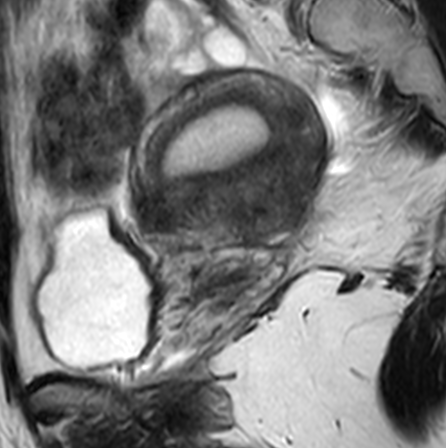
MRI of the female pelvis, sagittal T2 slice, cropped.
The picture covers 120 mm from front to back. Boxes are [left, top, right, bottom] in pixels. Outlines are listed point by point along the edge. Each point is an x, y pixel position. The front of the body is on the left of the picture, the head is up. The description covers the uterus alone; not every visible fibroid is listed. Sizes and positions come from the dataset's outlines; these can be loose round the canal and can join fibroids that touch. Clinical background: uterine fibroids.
Level: through the endometrial canal. This slice shows at least two myomas. Myoma 1 at (267, 207): 1.4 x 1.3 cm, intramural, in the posterior uterine body, T2 isointense to the myometrium. Myoma 2 at (290, 116): 8 x 6 mm, at the fundus.